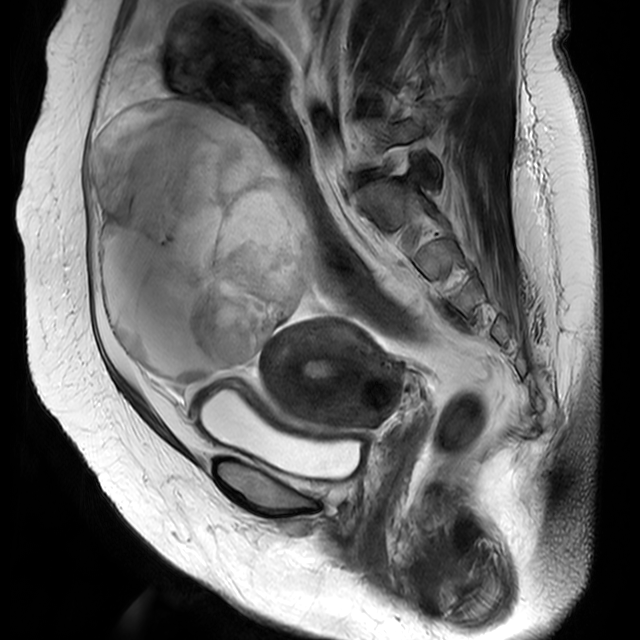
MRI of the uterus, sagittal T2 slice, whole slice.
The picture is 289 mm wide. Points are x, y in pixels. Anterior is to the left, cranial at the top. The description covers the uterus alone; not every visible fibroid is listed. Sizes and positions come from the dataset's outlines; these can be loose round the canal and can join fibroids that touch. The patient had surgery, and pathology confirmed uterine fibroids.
Level: through the endometrial canal. A 15 x 14 mm fibroid is seen at (375, 392). It is larger on neighboring slices. On T2 it is hypointense relative to the myometrium.